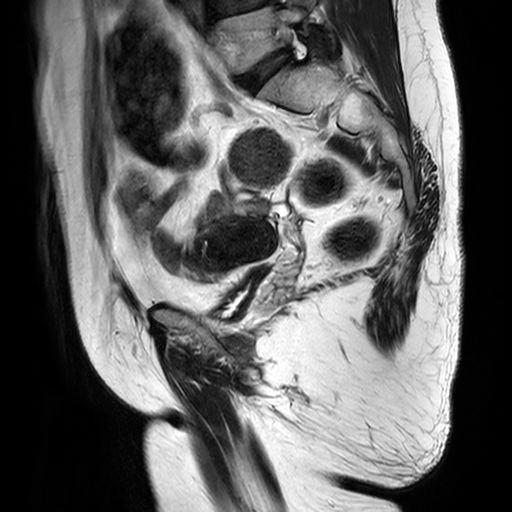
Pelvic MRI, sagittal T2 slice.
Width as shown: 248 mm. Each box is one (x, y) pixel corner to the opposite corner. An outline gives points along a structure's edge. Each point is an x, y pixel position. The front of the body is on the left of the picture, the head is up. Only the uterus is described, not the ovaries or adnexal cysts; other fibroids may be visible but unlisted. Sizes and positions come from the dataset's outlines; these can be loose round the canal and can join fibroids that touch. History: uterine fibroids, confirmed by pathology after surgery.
Level: through the lateral part of the uterus.
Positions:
- Uterus: outline 231,216 267,221 276,230 277,246 260,261 223,274 206,274 194,263 195,236 209,223